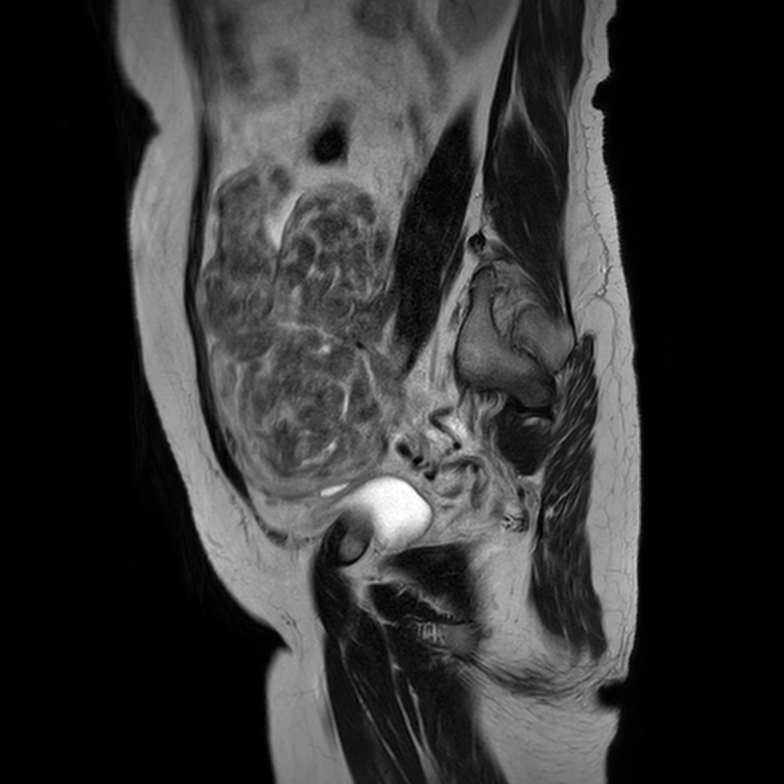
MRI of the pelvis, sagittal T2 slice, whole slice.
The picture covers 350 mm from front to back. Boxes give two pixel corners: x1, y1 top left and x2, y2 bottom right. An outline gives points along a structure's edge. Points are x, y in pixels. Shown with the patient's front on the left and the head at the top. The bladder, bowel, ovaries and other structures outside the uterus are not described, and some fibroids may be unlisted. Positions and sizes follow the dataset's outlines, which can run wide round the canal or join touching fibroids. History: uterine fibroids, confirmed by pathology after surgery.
Level: through a fibroid, away from the endometrium. A 153 x 87 mm leiomyoma is seen. It is heterogeneous on T2, with areas of lower and higher signal.
[{"name": "leiomyoma", "at": "box x1=201 y1=154 x2=401 y2=494"}]